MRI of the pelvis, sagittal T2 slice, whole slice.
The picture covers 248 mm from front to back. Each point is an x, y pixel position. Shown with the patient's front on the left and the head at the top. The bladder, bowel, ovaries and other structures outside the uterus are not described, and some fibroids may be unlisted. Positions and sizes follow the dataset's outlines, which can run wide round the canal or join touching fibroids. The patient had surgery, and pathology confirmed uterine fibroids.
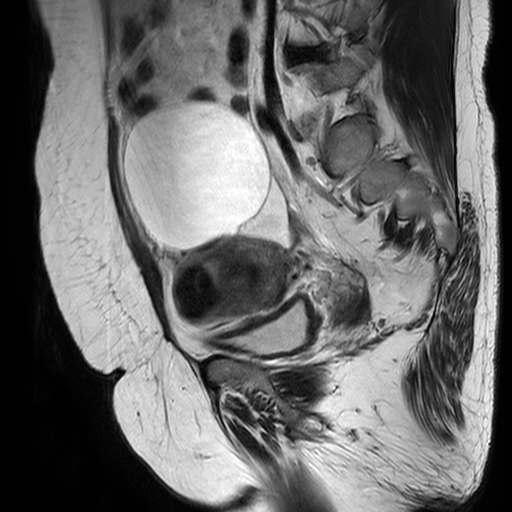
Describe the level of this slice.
The slice passes through the lateral part of the uterus.
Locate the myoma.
(196, 291).
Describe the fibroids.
There is a 2.6 x 2.2 cm intramural myoma at (196, 291). It is T2 hypointense to the myometrium.